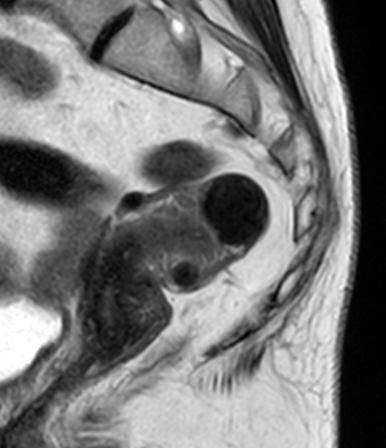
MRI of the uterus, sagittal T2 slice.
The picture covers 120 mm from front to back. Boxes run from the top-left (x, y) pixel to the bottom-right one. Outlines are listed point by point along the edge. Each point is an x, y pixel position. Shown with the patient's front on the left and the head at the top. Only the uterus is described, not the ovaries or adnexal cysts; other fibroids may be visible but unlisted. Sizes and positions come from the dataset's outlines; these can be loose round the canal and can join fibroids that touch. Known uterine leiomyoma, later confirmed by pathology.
This image runs through the cervix and its canal but beside the endometrium. This slice shows at least three fibroids. Fibroid 1 at (233, 208): 26 x 21 mm, intramural/subserosal, T2 hypointense to the myometrium. Fibroid 2 at (184, 272): 9 x 8 mm, intramural, T2 hypointense to the myometrium. Fibroid 3 at (131, 200): 11 x 6 mm.